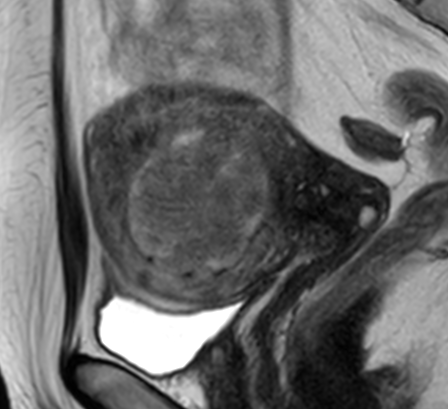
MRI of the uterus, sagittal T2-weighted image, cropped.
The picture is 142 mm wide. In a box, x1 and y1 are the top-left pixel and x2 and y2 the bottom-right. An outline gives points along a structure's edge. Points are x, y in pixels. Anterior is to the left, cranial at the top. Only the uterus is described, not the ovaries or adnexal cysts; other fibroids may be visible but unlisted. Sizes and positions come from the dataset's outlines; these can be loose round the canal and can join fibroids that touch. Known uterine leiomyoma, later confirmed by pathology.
This image runs through the lateral part of the uterus. Four fibroids are recorded on this image. Fibroid 1: 4.9 x 4.2 cm. Fibroid 2: 1.3 x 1.0 cm, intramural. Fibroid 3: 1.1 x 0.7 cm, intramural, T2 isointense to the myometrium. Fibroid 4: 5 x 5 mm, intramural. There is a nabothian cyst of 8 mm.
The uterus is seen at box x1=85 y1=86 x2=384 y2=302.
Fibroid 1 is seen at box x1=129 y1=132 x2=266 y2=271.
Fibroid 2 lies at box x1=126 y1=118 x2=161 y2=150.
Fibroid 3 is seen at box x1=89 y1=116 x2=114 y2=145.
Fibroid 4 occupies box x1=137 y1=268 x2=150 y2=283.
The nabothian cyst occupies box x1=358 y1=206 x2=374 y2=228.